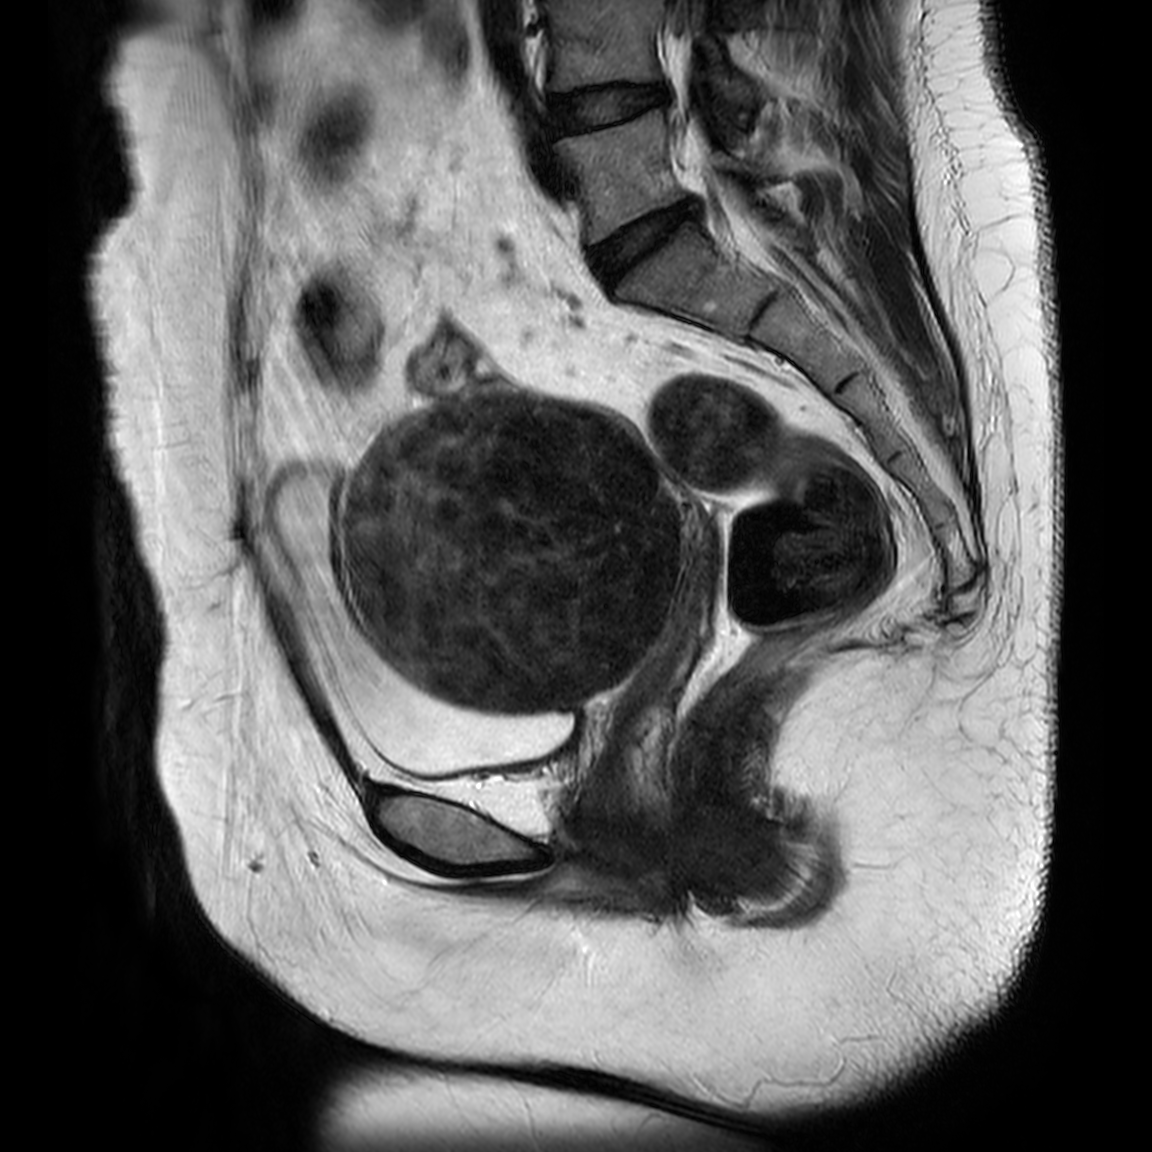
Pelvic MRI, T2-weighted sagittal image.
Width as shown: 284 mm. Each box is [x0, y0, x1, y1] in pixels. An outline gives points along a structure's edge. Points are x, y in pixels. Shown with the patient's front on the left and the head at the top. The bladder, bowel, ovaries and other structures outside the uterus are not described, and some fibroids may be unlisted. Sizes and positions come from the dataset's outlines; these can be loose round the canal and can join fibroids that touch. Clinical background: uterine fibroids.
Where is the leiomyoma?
Box [344, 394, 678, 712].
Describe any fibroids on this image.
A leiomyoma measures 86 x 80 mm. It is T2 hypointense to the myometrium.
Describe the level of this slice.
This image runs through the lateral part of the uterus, away from the endometrium.